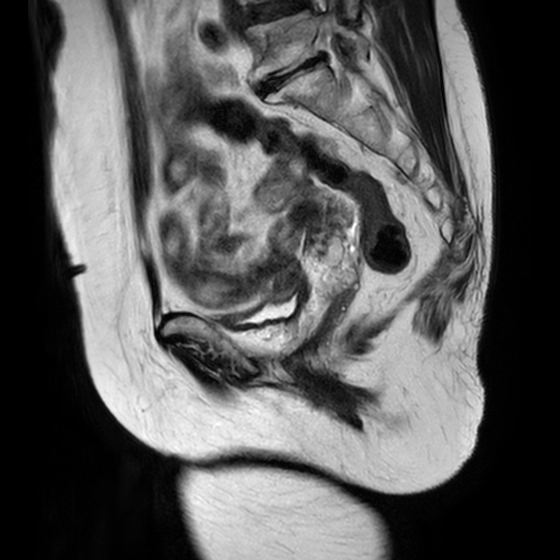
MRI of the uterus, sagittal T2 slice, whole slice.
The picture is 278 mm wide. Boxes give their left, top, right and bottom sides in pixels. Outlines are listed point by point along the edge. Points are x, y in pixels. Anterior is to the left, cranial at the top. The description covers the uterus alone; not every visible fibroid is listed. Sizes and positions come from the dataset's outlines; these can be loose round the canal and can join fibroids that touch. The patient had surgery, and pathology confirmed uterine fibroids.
The slice passes through the lateral part of the uterus. There is an 18 x 13 mm intramural/subserosal fibroid. It lies mostly within the myometrium and has a subserosal part. This slice cuts it off-center. It is hypointense to the myometrium on T2.
The uterus with any fibroids occupies box left=288, top=190, right=353, bottom=253.
The fibroid is seen at box left=288, top=199, right=320, bottom=226.